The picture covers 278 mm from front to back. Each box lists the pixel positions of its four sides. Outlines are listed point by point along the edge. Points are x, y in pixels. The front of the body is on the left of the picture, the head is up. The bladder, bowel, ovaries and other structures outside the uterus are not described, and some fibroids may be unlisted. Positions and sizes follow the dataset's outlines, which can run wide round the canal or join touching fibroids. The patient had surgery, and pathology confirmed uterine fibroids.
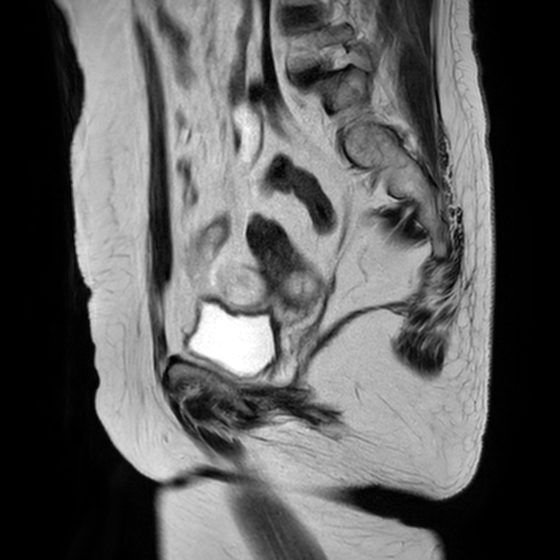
MRI of the pelvis, T2-weighted sagittal image, full field of view.
The plane lies through the lateral part of the uterus, away from the endometrium. A 1.8 x 1.7 cm leiomyoma is seen. It is larger on neighboring slices. It is of intermediate signal on T2.
The uterus with any fibroids lies at box left=245, top=212, right=326, bottom=312.
Leiomyoma: box left=284, top=269, right=318, bottom=305.